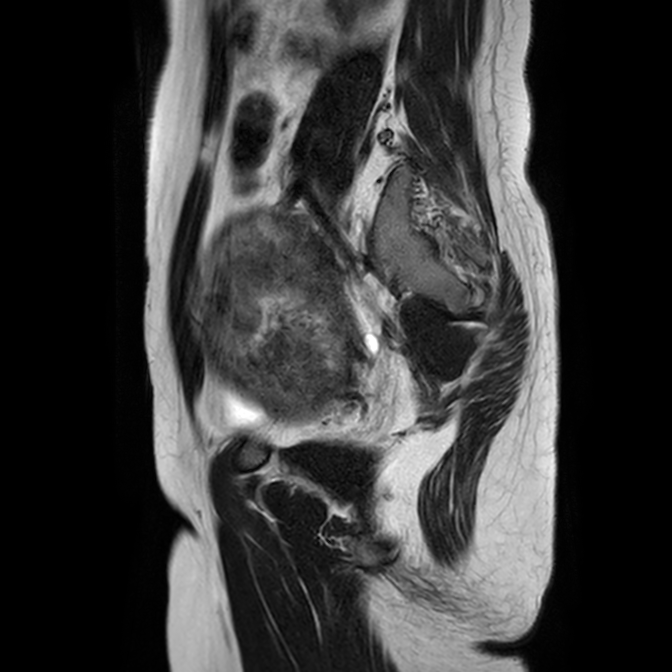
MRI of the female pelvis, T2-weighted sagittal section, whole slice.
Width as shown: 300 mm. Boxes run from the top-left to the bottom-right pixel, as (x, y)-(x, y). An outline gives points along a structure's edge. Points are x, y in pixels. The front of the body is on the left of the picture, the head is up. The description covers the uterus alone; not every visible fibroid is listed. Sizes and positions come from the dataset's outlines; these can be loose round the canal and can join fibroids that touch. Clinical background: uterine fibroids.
The slice passes through the lateral part of the uterus. A fibroid measures 74 x 58 mm. It is heterogeneous on T2, with areas of lower and higher signal.
The uterus occupies outline (263, 208) (301, 216) (335, 252) (359, 330) (359, 358) (349, 387) (335, 405) (309, 418) (278, 420) (237, 393) (213, 372) (196, 321) (193, 288) (208, 244) (237, 213).
Fibroid: outline (252, 249) (302, 256) (326, 279) (336, 303) (341, 365) (336, 383) (324, 393) (297, 398) (255, 385) (210, 338) (205, 312) (218, 270).